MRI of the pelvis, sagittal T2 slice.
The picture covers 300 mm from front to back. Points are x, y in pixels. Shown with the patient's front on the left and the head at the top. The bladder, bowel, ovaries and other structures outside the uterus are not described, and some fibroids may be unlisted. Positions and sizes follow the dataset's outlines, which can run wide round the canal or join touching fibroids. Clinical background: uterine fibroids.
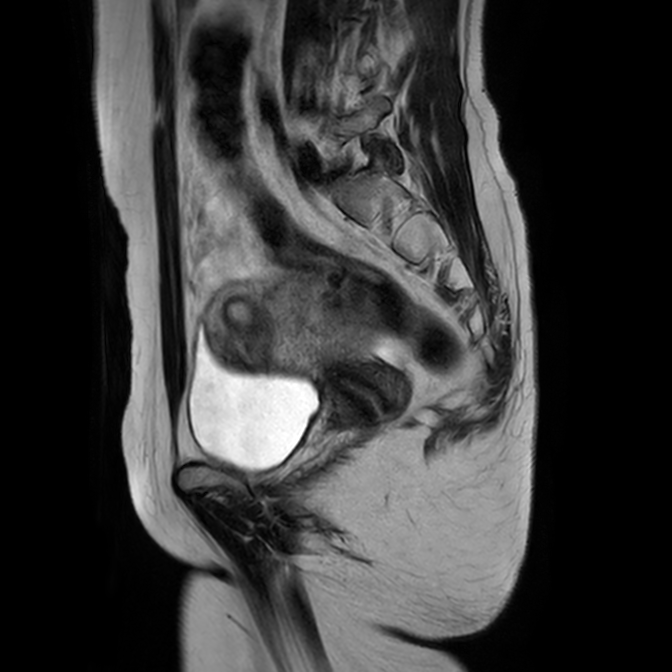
The slice passes through the endometrial and endocervical canals.
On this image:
- Myometrium: (303, 324)
- Endocervical canal: (366, 392)
- Endometrial canal: (239, 312)